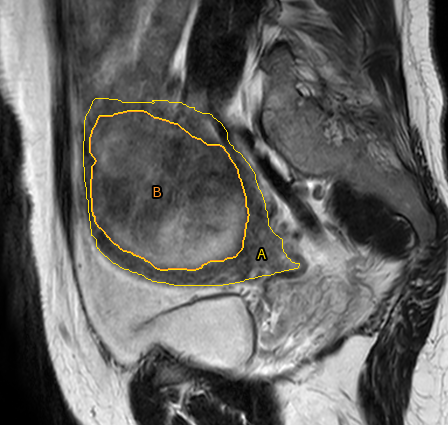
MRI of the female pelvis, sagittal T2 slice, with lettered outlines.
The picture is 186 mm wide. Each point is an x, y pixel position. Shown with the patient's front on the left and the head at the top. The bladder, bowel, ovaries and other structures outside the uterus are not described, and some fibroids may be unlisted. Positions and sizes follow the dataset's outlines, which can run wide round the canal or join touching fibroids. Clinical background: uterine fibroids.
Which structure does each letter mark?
A: myometrium
B: leiomyoma
The plane lies through the myometrium, with the endometrium out of plane. There is an 81 x 60 mm leiomyoma. It has heterogeneous T2 signal.